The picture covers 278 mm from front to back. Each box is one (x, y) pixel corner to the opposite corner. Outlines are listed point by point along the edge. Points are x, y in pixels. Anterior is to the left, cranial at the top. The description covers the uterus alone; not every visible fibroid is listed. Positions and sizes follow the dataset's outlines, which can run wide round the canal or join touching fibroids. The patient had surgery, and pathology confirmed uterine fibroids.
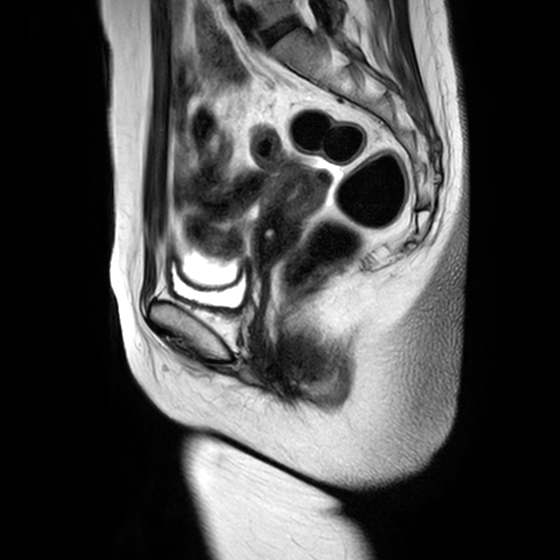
Pelvic MRI, sagittal T2 slice, full field of view.
The slice passes through the endocervical canal and the edge of the endometrial canal. A subserosal fibroid measures 9 x 7 mm.
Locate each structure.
Whole uterus: outline 293,165 307,165 330,173 326,199 321,208 298,225 295,238 261,269 254,257 252,237 262,198 268,184 285,168.
The endometrial canal lies at outline 299,183 296,195 292,199 287,201 288,196 293,192 295,186.
Endocervical canal: box (266, 230) to (271, 240).
The fibroid is seen at box (317, 169) to (331, 183).